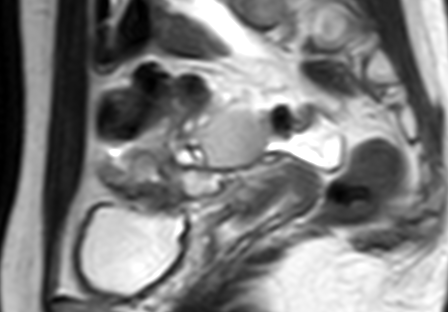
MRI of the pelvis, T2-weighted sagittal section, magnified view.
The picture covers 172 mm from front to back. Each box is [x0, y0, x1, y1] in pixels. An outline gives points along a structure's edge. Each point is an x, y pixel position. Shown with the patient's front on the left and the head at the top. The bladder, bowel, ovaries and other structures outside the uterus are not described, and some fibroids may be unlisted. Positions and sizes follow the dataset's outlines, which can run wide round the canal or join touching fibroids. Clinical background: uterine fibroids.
The slice passes through the lateral part of the uterus, away from the endometrium.
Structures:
- Uterus with any fibroids (part 1): box [96, 149, 184, 205]
- Uterus with any fibroids (part 2): box [234, 177, 290, 225]